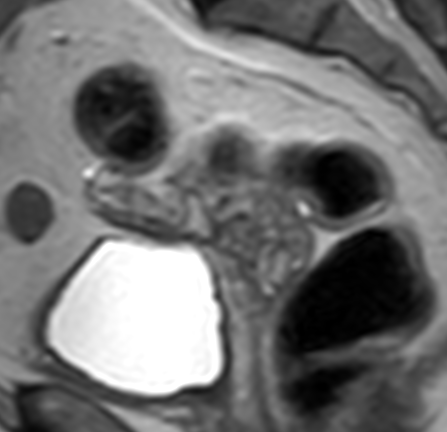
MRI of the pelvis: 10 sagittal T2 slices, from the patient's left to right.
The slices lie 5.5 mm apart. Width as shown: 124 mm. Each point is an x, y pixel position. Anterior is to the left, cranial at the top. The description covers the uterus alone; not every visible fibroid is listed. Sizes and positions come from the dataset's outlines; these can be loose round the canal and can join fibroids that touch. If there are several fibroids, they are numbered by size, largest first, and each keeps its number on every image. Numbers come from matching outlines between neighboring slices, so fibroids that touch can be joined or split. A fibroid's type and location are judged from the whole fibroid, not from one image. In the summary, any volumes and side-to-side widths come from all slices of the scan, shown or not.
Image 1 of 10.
This image runs through the myometrium beside the endometrial canal.
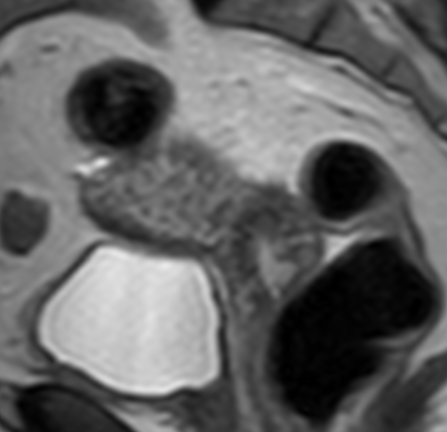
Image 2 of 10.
Level: through the endocervical canal, with the endometrium out of plane. A 4 mm nabothian cyst is seen.
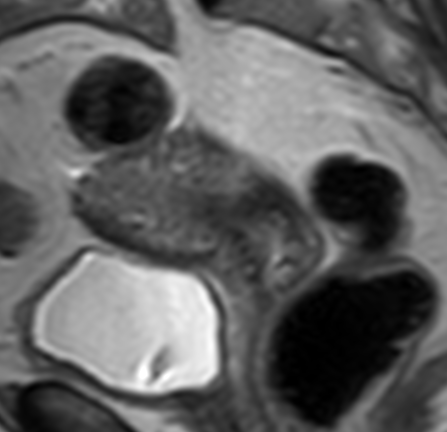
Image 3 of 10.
Level: through the cervix and its canal but beside the endometrium. A 2 mm nabothian cyst is seen.
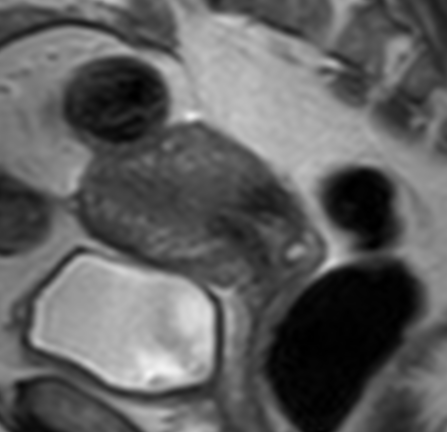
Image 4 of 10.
The slice passes along the endocervical canal and up the endometrial canal. In this plane the uterus measures 69 x 44 mm. There is a nabothian cyst of 8 mm.
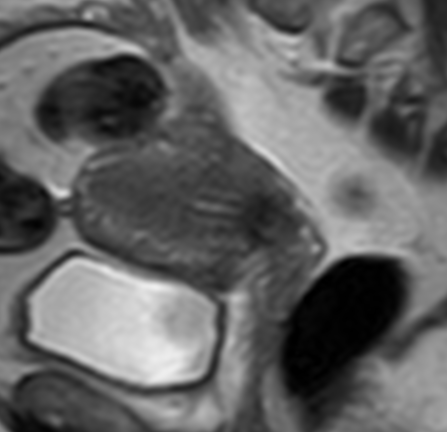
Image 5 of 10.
This image runs through the edge of the endometrial canal. A myoma at (223, 274) measures 8 x 6 mm. There are nabothian cysts, up to 3 mm.
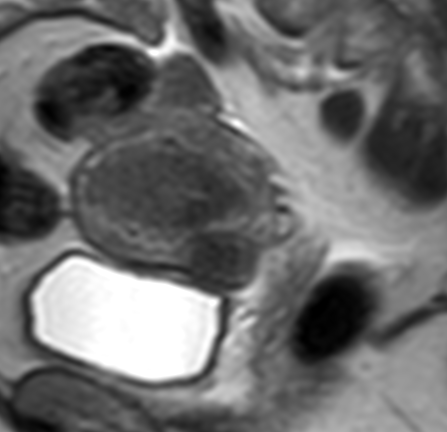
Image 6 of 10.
The plane lies through the myometrium, at the margin of the endometrial canal. An intramural/subserosal myoma at (229, 263) measures 19 x 15 mm. On T2 it is hypointense relative to the myometrium.
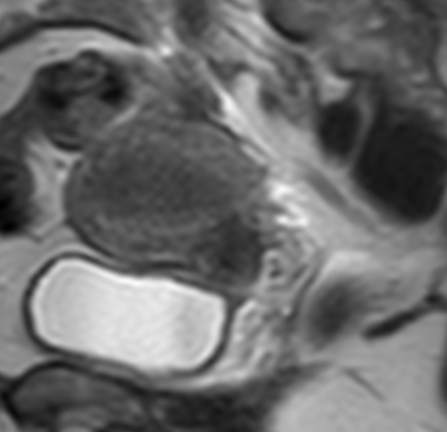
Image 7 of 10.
This image runs through the right lateral part of the uterus, away from the endometrium. There is a 20 x 18 mm intramural/subserosal myoma at (229, 254). It is hypointense to the myometrium on T2.
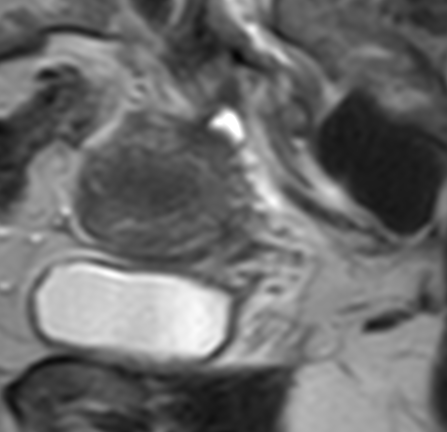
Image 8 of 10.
Level: through the right lateral part of the uterus.
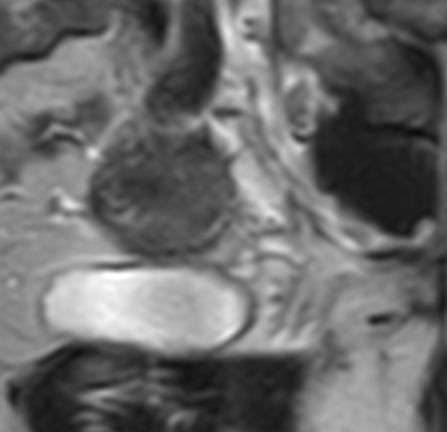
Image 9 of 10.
This image runs through the right lateral part of the uterus.
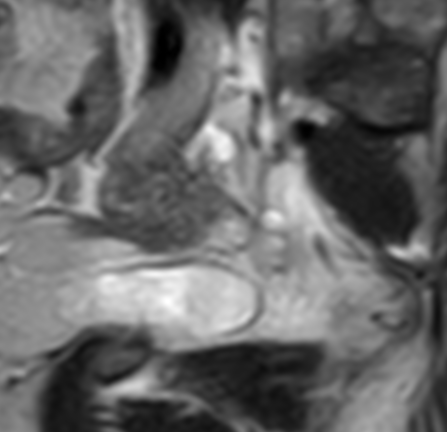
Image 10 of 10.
The slice passes through the right lateral part of the uterus.
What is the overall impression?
- The uterus measures 69 x 44 mm on its largest sagittal section.
- A single myoma is recorded.
- The myoma (image 7): 20 x 18 mm, intramural/subserosal, T2 hypointense to the myometrium.
- Nabothian cysts are present, up to 8 mm.
- The diagnosis of leiomyoma was confirmed by pathology.